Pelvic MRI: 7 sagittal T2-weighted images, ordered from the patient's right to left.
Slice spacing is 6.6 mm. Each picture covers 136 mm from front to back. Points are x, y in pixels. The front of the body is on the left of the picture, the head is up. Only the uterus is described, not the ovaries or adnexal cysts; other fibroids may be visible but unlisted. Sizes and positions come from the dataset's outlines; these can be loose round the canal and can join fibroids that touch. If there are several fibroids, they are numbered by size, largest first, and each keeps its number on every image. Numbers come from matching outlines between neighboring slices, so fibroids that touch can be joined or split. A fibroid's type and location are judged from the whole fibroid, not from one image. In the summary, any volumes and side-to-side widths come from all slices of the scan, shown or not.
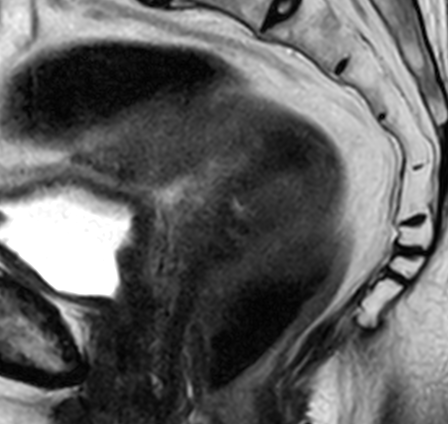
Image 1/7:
This image runs through the myometrium beside the endometrial canal. Points: cervical stroma (284, 183).
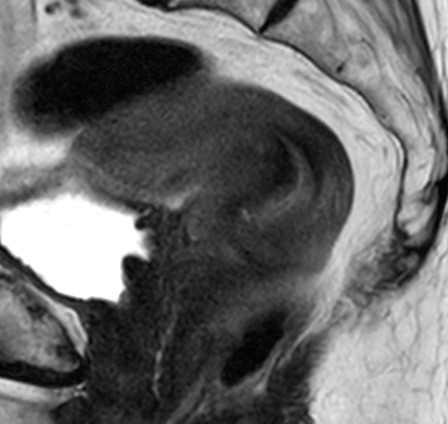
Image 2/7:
Level: through the endocervical canal, with the endometrium out of plane. Points: myometrium (219, 137), endocervical canal (266, 214).
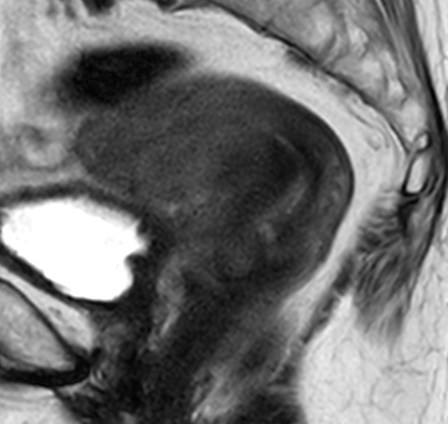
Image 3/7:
This image runs through the endocervical canal, with the endometrium out of plane. Points: myometrium (170, 149), endocervical canal (269, 224).
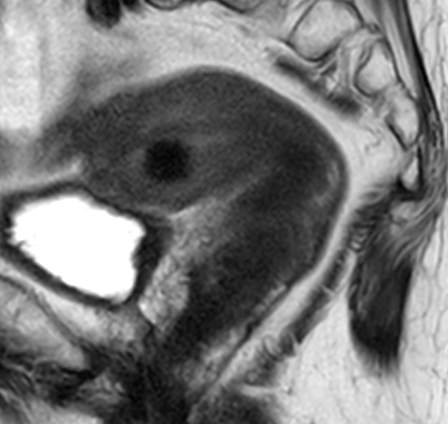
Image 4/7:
The slice passes through the endometrial canal. A submucosal leiomyoma measures 1.6 x 1.2 cm. On T2 it is hypointense relative to the myometrium. Points: myometrium (266, 134), endometrial canal (183, 137), leiomyoma (165, 160).
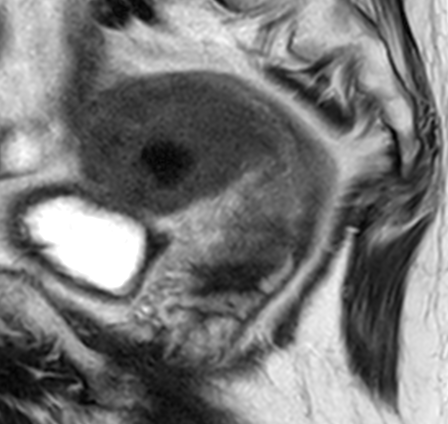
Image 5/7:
Level: through the left lateral part of the uterus. A leiomyoma measures 1.7 x 1.5 cm. On T2 it is hypointense relative to the myometrium. Points: myometrium (237, 126), leiomyoma (168, 162).
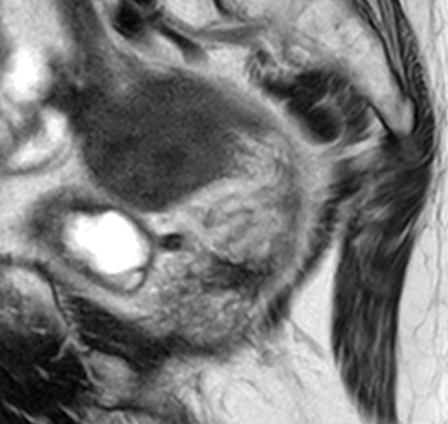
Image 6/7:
The plane lies through the left lateral part of the uterus. A leiomyoma measures 9 x 6 mm. Points: myometrium (139, 114), leiomyoma (170, 160).
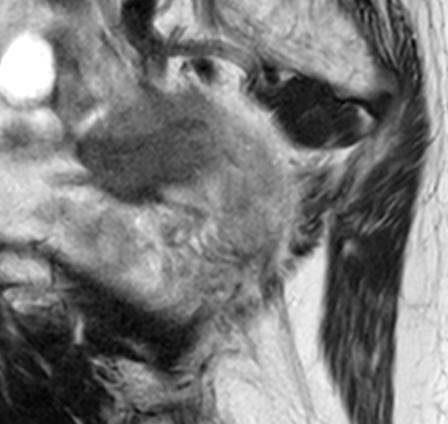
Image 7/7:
The plane lies through the left lateral part of the uterus, away from the endometrium. Points: myometrium (136, 152).
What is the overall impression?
One leiomyoma is recorded. The leiomyoma (image 5): 1.7 x 1.5 cm, T2 hypointense to the myometrium. Pathology after surgery confirmed uterine fibroids.